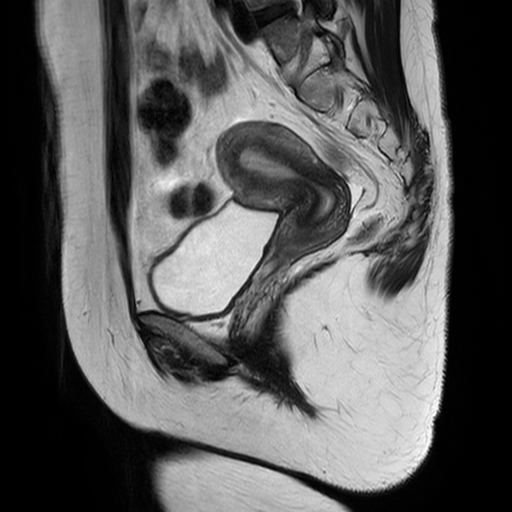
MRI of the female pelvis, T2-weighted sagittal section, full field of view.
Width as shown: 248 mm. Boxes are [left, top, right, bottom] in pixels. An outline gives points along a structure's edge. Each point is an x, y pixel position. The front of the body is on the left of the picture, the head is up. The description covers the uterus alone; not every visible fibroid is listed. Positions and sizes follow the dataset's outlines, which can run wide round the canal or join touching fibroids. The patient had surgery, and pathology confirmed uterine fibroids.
The slice passes through the body of the uterus and its endometrium. Endometrial thickness is about 9 mm here.
Positions:
- Whole uterus: outline 241,121 278,124 293,131 345,185 350,208 340,232 306,246 277,244 285,212 244,202 218,174 217,138
- Endometrial and endocervical canal: outline 249,148 259,149 271,155 292,171 330,190 334,196 333,206 329,211 311,223 311,218 317,211 320,204 320,193 318,190 306,181 292,176 286,178 271,178 241,165 240,162 242,153 244,150